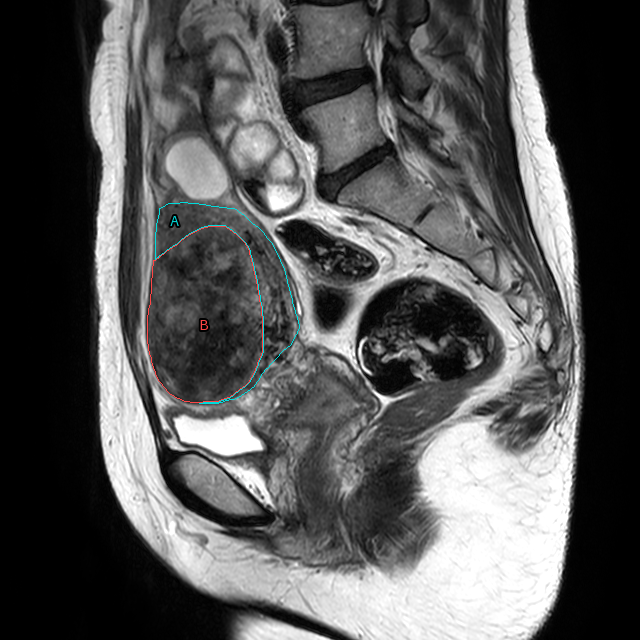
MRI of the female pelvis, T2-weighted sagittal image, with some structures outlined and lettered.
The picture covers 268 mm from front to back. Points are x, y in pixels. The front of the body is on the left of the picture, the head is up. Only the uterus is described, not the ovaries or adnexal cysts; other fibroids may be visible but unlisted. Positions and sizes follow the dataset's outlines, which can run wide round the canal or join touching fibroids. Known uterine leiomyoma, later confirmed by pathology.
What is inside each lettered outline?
A: myometrium
B: leiomyoma
The slice passes through the lateral part of the uterus, away from the endometrium. An intramural/subserosal leiomyoma measures 76 x 53 mm.